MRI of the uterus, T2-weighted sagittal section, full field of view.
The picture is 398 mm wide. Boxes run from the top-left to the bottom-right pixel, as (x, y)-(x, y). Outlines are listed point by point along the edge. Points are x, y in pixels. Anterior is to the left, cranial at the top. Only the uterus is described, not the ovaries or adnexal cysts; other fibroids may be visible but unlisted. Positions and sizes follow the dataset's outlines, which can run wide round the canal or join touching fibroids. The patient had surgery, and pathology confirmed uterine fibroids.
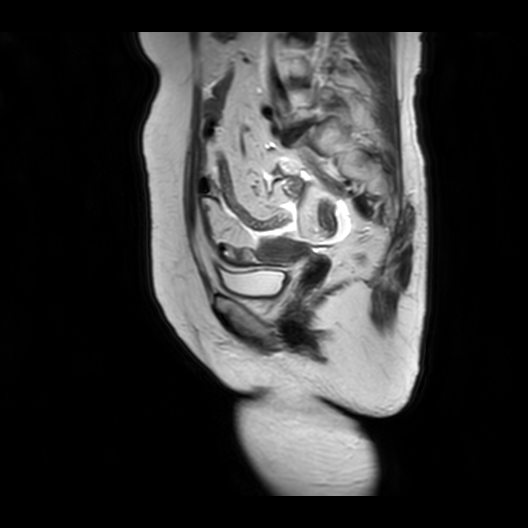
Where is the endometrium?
Box (272, 250)-(275, 250).
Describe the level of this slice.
The plane lies through the myometrium, at the margin of the endometrial canal.